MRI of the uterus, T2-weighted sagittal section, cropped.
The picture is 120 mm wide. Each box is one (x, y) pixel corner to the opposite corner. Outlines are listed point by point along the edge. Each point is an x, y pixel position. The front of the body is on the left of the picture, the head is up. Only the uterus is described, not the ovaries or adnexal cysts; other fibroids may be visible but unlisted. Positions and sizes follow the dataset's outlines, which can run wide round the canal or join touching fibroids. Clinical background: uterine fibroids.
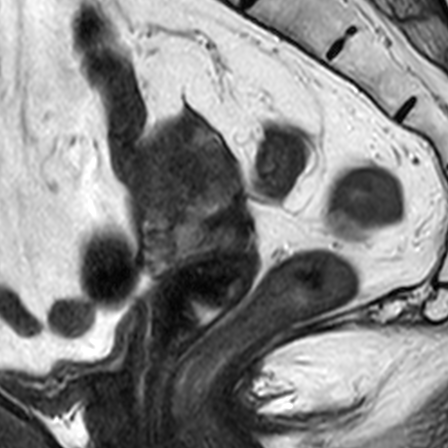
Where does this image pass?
Level: through the endocervical canal, with the endometrium out of plane.
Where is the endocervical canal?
Box (186, 298) to (218, 324).